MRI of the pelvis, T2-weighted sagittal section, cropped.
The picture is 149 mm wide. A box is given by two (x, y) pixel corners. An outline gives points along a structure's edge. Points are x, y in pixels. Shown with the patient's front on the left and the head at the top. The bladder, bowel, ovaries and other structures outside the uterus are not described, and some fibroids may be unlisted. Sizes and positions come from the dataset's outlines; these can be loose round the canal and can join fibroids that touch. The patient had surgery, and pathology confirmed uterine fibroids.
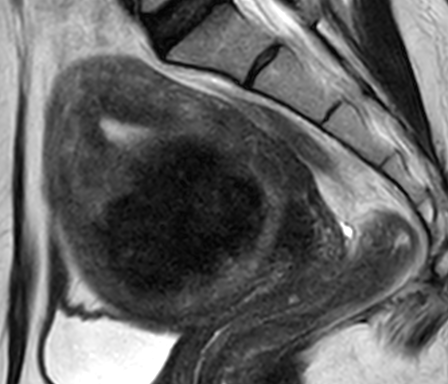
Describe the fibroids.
A transmural (submucosal/subserosal) fibroid measures 66 x 62 mm. It spans the myometrium from the endometrium to the serosa. It is heterogeneous on T2, with areas of lower and higher signal.
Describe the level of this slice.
The plane lies through the endometrial canal.
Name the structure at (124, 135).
Endometrial canal.
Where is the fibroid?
Box (89, 126)-(283, 315).